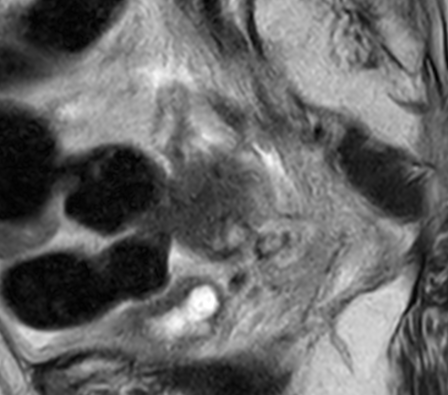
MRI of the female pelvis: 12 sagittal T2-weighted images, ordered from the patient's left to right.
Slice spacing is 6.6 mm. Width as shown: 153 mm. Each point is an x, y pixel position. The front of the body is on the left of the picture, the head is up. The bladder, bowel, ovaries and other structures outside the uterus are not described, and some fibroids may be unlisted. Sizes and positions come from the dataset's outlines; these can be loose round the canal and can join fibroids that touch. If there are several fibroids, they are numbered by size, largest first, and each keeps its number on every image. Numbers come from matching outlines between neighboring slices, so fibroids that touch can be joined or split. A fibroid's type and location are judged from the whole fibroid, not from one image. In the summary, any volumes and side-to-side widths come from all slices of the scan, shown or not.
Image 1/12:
Level: through the left lateral part of the uterus.
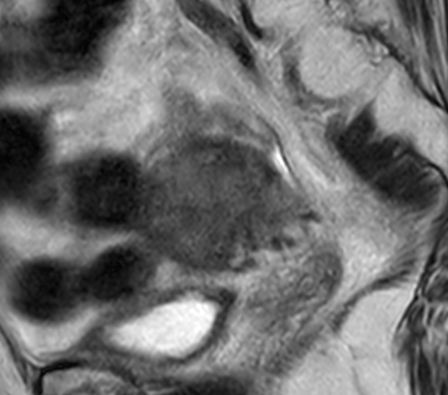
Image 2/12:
This image runs through the left lateral part of the uterus, away from the endometrium.
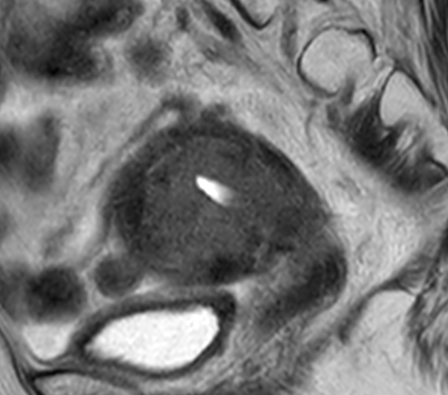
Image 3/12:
This image runs through the uterine canal.
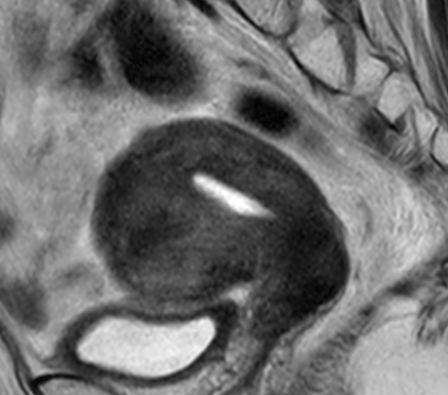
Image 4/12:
The slice passes through the uterine canal.
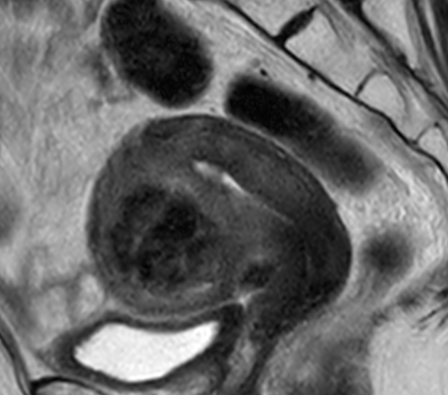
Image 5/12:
Level: through the uterine canal. There is a 39 x 39 mm leiomyoma. It is T2 hypointense to the myometrium.
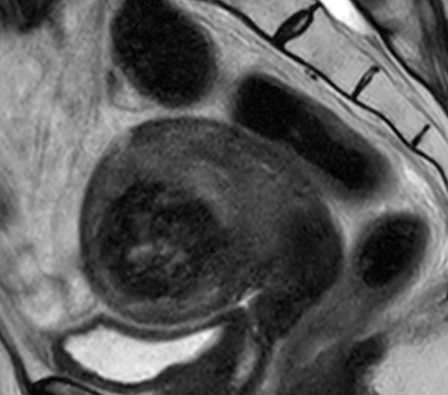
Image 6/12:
The slice passes through the right lateral part of the uterus. There is a 43 x 40 mm leiomyoma. On T2 it is hypointense relative to the myometrium.
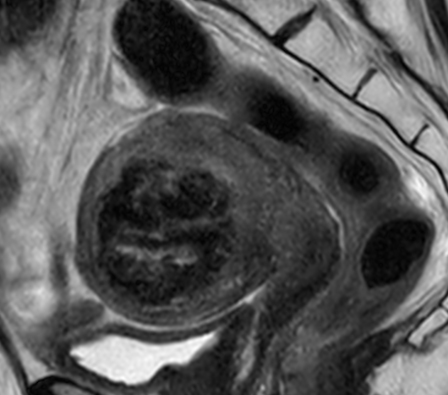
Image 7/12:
Level: through the right lateral part of the uterus. A leiomyoma measures 52 x 47 mm. It is hypointense to the myometrium on T2.
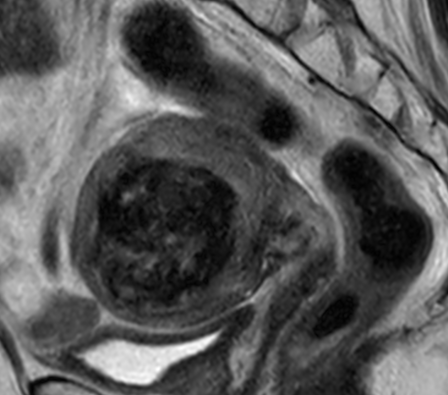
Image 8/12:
This image runs through the right lateral part of the uterus. There is a 53 x 51 mm leiomyoma. On T2 it is hypointense relative to the myometrium.
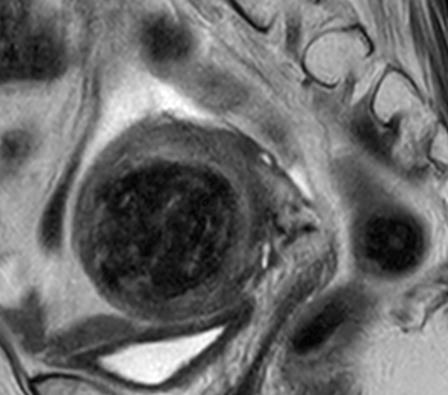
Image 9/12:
This image runs through the right lateral part of the uterus, away from the endometrium. A 54 x 48 mm leiomyoma is seen. It is T2 hypointense to the myometrium.
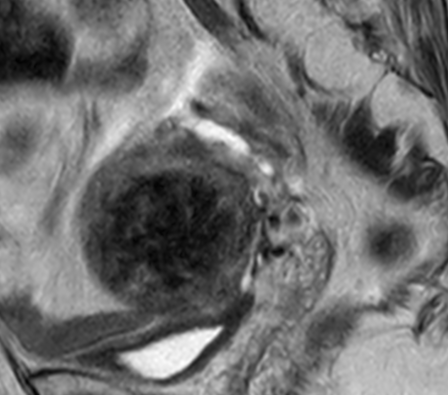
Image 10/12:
Level: through the right lateral part of the uterus, away from the endometrium. A leiomyoma measures 54 x 47 mm. It is hypointense to the myometrium on T2.
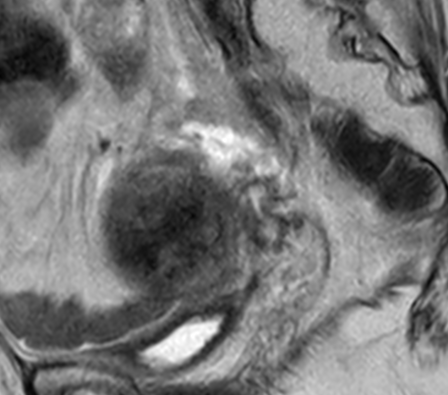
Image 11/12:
The slice passes through the right lateral part of the uterus, away from the endometrium. A 36 x 24 mm leiomyoma is seen. This slice cuts it off-center. It is T2 hypointense to the myometrium.
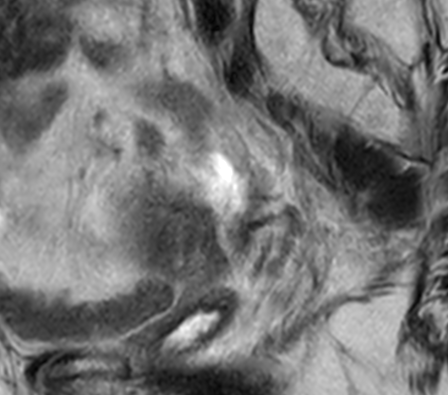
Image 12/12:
The slice passes through the right lateral part of the uterus, away from the endometrium.
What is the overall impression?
- One leiomyoma is recorded.
- The leiomyoma (image 9): 54 x 48 x 46 mm, T2 hypointense to the myometrium.
- Pathology after surgery confirmed uterine fibroids.